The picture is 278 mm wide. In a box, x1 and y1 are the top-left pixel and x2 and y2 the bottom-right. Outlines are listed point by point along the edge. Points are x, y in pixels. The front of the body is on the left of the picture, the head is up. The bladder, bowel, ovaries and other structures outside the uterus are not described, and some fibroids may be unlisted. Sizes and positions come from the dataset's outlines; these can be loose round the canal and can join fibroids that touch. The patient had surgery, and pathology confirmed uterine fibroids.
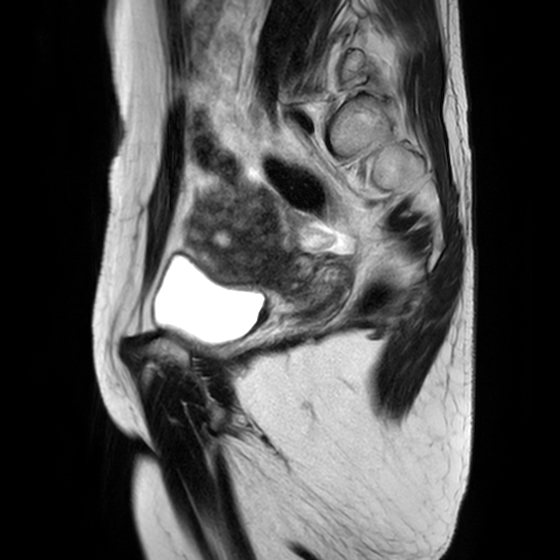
MRI of the uterus, T2-weighted sagittal image, whole slice.
The slice passes through the body of the uterus and its endometrium.
[{"name": "whole uterus", "at": "outline 221,185 254,186 274,201 289,242 313,266 312,278 301,291 282,295 259,284 226,283 203,267 184,238 184,218 208,190"}, {"name": "endometrial canal", "at": "box x1=211 y1=231 x2=230 y2=246"}]